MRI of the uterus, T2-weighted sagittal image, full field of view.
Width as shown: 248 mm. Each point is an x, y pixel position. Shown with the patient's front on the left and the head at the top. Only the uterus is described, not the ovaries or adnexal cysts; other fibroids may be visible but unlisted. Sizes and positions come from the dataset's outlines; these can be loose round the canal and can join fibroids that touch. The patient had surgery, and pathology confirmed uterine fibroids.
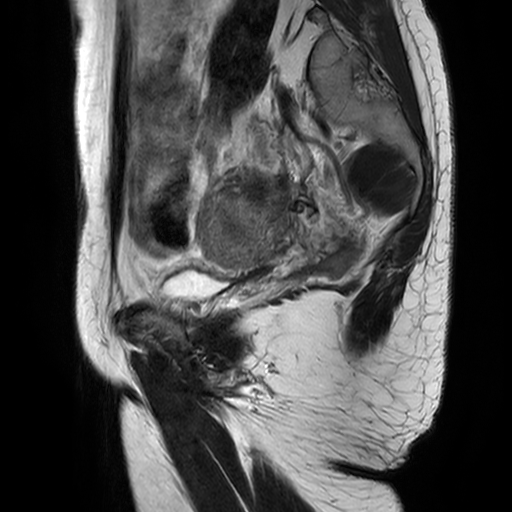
The slice passes through the lateral part of the uterus, away from the endometrium. There is a 24 x 15 mm intramural leiomyoma. It reaches the serosa. On T2 it is hypointense relative to the myometrium.
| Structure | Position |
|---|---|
| myometrium | (234, 234) |
| leiomyoma | (273, 191) |